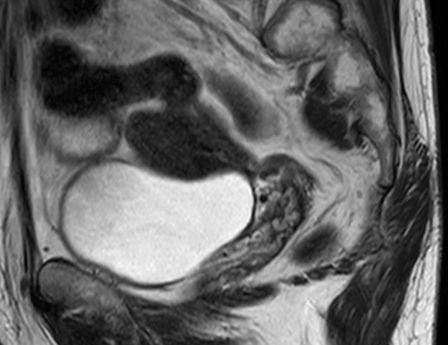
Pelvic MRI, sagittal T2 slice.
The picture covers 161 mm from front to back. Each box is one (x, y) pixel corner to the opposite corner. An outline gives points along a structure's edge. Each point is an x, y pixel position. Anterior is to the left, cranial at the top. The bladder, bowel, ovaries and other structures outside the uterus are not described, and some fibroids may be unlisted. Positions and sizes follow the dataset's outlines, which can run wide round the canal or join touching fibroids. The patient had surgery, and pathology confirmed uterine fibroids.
This image runs through the lateral part of the uterus, away from the endometrium.
The uterus with any fibroids is seen at outline 159,104 182,104 208,113 241,145 245,163 198,176 175,176 151,164 128,143 126,121 136,110.